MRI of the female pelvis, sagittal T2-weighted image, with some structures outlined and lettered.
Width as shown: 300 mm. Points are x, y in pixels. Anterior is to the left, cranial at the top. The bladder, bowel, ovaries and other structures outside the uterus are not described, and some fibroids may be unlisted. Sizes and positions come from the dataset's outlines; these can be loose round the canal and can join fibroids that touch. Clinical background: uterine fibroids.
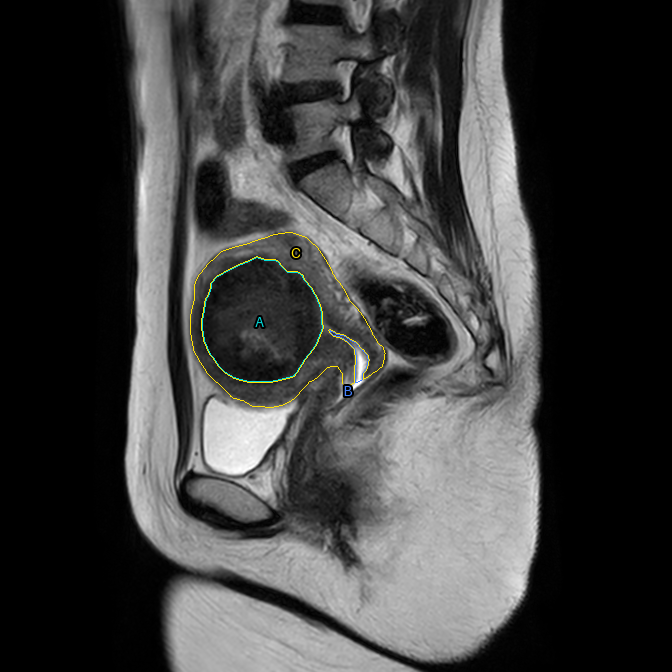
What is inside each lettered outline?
A: fibroid
B: endocervical canal
C: myometrium and cervical stroma
The slice passes through the endocervical canal, with the endometrium out of plane. There is a 5.6 x 5.5 cm fibroid. It is T2 hypointense to the myometrium.